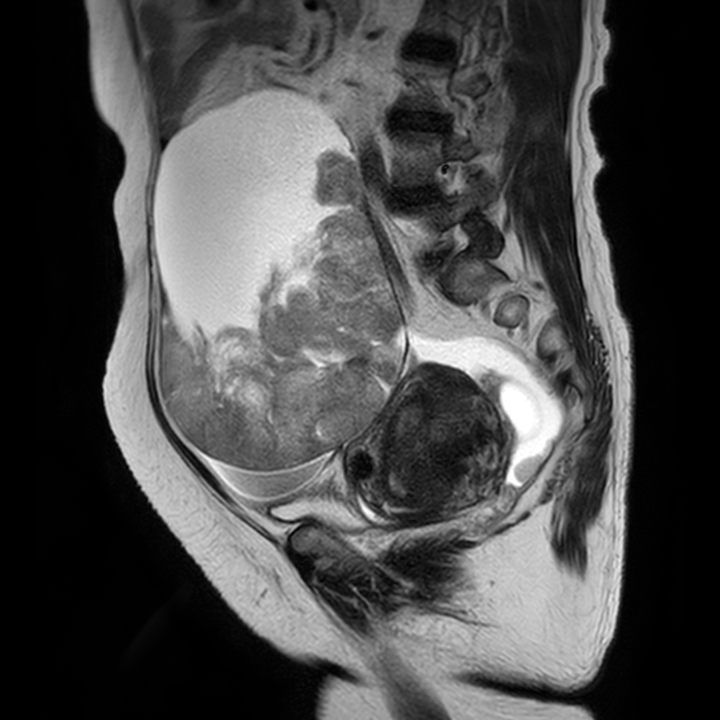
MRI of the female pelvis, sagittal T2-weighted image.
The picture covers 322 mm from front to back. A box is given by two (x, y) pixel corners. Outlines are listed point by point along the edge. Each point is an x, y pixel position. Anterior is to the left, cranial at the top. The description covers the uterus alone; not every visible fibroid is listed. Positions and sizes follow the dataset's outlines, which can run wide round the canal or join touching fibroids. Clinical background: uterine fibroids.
Level: through the endometrial canal. Two leiomyomas are recorded on this image. Leiomyoma 1: 45 x 42 mm, heterogeneous T2 signal. Leiomyoma 2: 14 x 11 mm, intramural, in the anterior body, T2 hypointense to the myometrium.
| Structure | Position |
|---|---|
| uterus with any fibroids | box (345, 365)-(514, 519) |
| endometrial canal (part 1) | box (396, 405)-(416, 437) |
| endometrial canal (part 2) | box (389, 474)-(403, 496) |
| leiomyoma 1 | box (426, 395)-(514, 494) |
| leiomyoma 2 | box (349, 451)-(373, 480) |